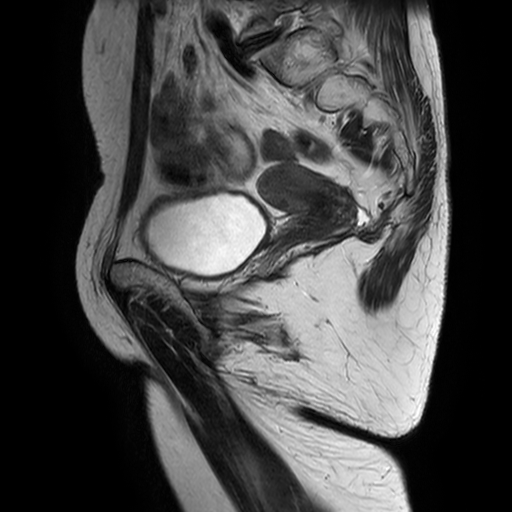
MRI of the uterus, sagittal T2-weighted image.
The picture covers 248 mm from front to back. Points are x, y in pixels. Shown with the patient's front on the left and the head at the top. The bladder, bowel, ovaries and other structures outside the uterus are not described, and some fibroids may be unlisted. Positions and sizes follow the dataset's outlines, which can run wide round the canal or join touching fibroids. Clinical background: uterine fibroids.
Findings: This image runs through the myometrium, at the margin of the endometrial canal. A 5 x 4 mm intramural myoma is seen.
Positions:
- Cervical stroma: (330, 207)
- Endometrial canal: (285, 187)
- Myoma: (283, 204)
Impression: Intramural uterine myoma, 5 x 4 mm in this plane.